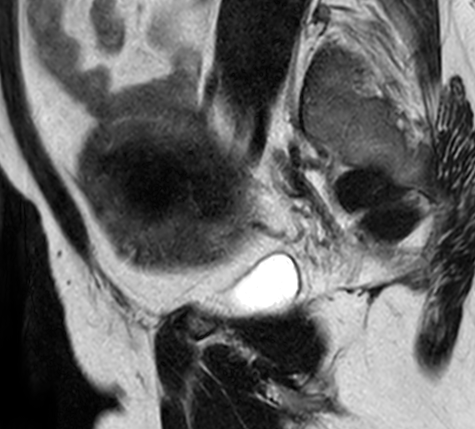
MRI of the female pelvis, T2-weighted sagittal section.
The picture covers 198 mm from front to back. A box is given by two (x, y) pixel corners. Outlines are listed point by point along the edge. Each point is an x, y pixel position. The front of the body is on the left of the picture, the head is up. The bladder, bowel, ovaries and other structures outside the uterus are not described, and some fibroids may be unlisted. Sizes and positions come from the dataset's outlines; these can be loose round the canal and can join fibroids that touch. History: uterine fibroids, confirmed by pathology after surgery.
This image runs through the lateral part of the uterus. Two fibroids are recorded on this image. Fibroid 1: 31 x 31 mm. Fibroid 2: 24 x 17 mm, intramural. Both are T2 hypointense to the myometrium. Fibroid 1 is larger on neighboring slices.
The uterus occupies outline (170, 106) (198, 117) (238, 157) (245, 174) (241, 237) (230, 255) (208, 265) (141, 265) (118, 247) (85, 198) (83, 143) (108, 119).
Fibroid 1: outline (149, 148) (169, 148) (179, 159) (187, 195) (170, 211) (142, 215) (123, 199) (117, 177) (131, 152).
Fibroid 2 lies at outline (196, 169) (213, 171) (230, 183) (230, 205) (226, 216) (208, 217) (202, 212) (193, 196) (192, 172).